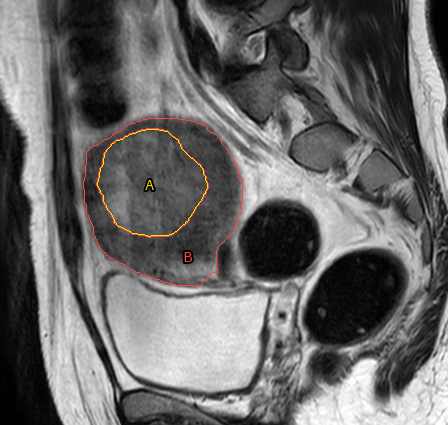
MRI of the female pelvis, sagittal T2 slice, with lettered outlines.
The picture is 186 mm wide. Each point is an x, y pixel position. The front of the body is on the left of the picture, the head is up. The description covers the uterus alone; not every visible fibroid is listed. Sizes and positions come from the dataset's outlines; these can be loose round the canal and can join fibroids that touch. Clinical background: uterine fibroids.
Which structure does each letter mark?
A: fibroid
B: myometrium
Level: through the lateral part of the uterus, away from the endometrium. There is a 46 x 45 mm fibroid. This slice cuts it off-center.